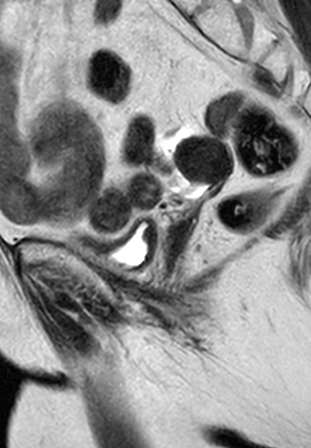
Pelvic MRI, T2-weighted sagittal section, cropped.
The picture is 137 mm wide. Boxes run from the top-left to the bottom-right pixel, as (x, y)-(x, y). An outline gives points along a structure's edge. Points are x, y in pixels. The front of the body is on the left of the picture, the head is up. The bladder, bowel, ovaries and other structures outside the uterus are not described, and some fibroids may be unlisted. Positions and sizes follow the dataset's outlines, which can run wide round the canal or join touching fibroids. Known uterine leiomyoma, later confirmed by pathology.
This image runs through a fibroid, away from the endometrium. There is a 29 x 24 mm myoma. It is hypointense to the myometrium on T2.
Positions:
- Myoma: box (172, 136)-(234, 184)